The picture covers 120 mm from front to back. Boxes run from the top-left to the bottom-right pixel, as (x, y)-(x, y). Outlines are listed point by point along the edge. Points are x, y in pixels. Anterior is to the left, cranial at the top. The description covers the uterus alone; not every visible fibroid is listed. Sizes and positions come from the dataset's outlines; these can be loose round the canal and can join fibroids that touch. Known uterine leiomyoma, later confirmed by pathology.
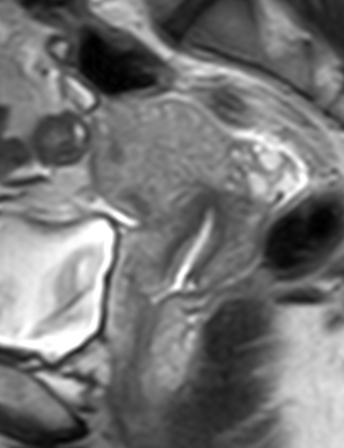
MRI of the female pelvis, T2-weighted sagittal image, close-up.
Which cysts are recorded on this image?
There is a nabothian cyst of 4 mm.
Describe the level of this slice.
The plane lies through the endocervical canal, with the endometrium out of plane.
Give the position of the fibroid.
Box (108, 141)-(123, 166).
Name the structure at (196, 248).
Endocervical canal.
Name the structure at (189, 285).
Nabothian cyst.
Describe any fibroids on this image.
A 10 x 6 mm fibroid is seen at (116, 152). It is larger on neighboring slices.